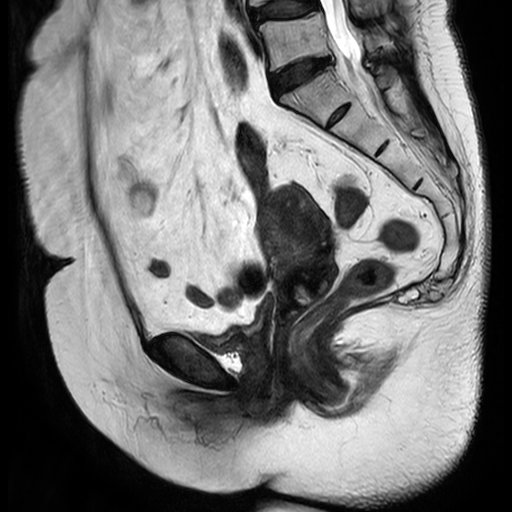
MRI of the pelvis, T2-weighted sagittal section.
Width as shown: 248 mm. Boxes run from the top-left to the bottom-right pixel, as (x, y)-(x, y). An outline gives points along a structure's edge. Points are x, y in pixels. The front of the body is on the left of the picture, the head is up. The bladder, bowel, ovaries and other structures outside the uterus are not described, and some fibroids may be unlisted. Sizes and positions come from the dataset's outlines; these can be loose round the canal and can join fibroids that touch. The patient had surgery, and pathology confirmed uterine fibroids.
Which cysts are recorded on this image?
A 4 mm nabothian cyst is seen.
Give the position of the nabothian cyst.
Box (298, 299)-(305, 304).
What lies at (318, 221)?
Myoma.
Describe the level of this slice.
This image runs through the endocervical canal and the edge of the endometrial canal.
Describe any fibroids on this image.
A 10 x 7 mm intramural myoma is seen in the posterior body at (318, 221). This slice cuts it off-center.